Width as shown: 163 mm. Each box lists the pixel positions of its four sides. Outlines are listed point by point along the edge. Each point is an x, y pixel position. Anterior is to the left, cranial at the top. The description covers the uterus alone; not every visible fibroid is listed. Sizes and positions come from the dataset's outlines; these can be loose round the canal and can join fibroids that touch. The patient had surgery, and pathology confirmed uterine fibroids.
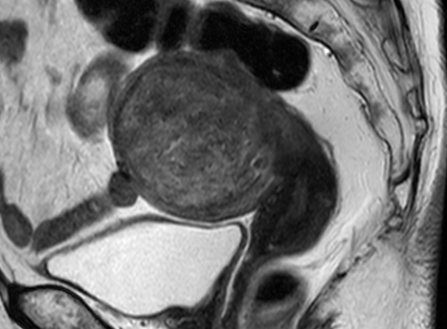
MRI of the pelvis, T2-weighted sagittal section, cropped.
The slice passes through the endocervical canal, with the endometrium out of plane. There is a 58 x 52 mm myoma. It is of intermediate signal on T2.
Structures:
- Uterus: outline (167, 52) (238, 65) (296, 109) (326, 147) (337, 197) (308, 242) (260, 249) (253, 242) (254, 209) (214, 221) (189, 220) (140, 198) (123, 180) (109, 141) (111, 107) (125, 77)
- Endocervical canal: outline (300, 178) (305, 181) (304, 213) (289, 224) (281, 233) (274, 236) (278, 224) (286, 214) (296, 194)
- Myoma: outline (165, 67) (212, 73) (269, 121) (272, 161) (246, 194) (184, 209) (164, 202) (133, 173) (120, 143) (119, 116) (131, 89)